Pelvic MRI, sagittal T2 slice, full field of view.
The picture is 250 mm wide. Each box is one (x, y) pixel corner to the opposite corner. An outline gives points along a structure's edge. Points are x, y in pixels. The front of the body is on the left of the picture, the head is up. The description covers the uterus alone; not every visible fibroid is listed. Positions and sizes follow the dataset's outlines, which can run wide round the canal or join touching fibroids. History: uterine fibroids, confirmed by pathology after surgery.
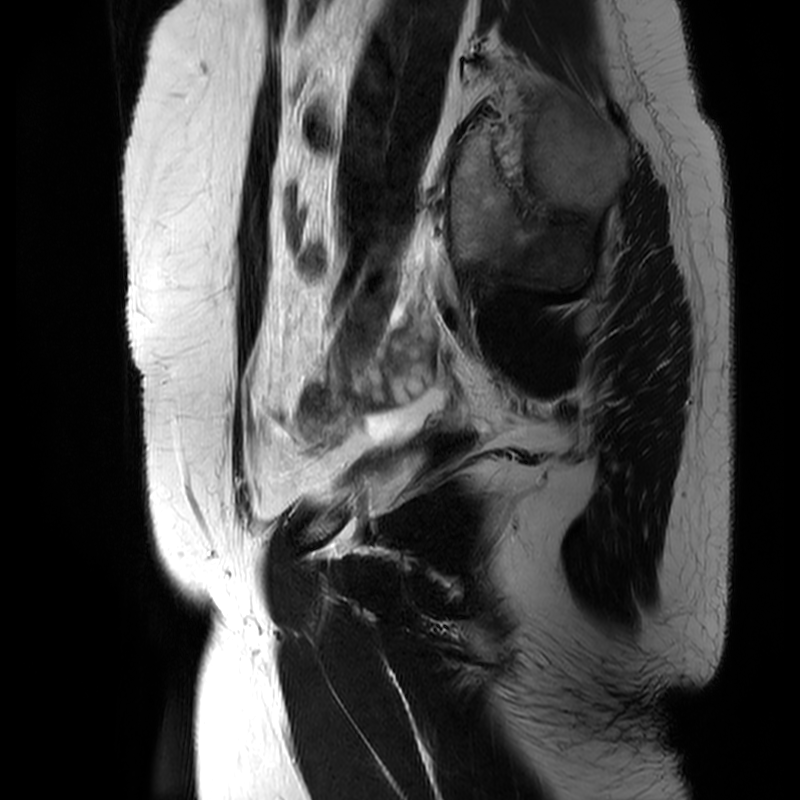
The plane lies through the lateral part of the uterus, away from the endometrium.
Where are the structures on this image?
Whole uterus: outline 311,378 332,381 354,394 365,408 365,424 334,445 304,441 296,424 296,398.